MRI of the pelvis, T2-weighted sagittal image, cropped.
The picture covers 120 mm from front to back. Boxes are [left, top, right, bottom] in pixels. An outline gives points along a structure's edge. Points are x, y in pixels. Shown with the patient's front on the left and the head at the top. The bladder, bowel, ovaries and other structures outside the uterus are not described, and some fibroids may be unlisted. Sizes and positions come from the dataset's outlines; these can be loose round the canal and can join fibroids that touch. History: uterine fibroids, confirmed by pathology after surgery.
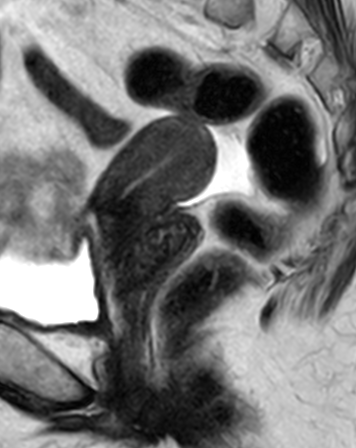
Level: through the body of the uterus and its endometrium.
Uterus: outline 178,117 196,121 211,139 212,170 201,190 173,201 156,215 161,220 175,215 193,218 199,234 147,282 120,296 106,239 90,198 99,177 140,128 156,120.
The endometrium lies at outline 165,156 170,158 170,162 164,164 161,170 152,171 142,178 131,189 127,190 122,198 121,192 139,174 146,171 155,162 161,161.